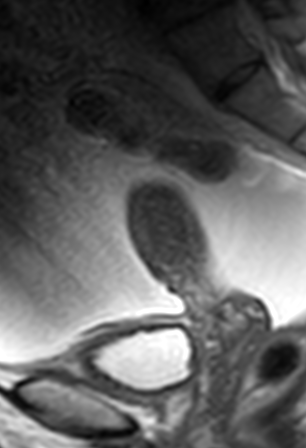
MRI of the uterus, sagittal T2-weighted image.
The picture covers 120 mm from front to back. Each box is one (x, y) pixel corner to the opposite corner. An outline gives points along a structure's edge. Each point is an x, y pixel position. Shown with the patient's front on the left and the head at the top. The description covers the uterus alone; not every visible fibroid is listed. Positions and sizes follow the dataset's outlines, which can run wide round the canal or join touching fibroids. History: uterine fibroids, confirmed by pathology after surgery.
The slice passes through the lateral part of the uterus, away from the endometrium.
The whole uterus lies at outline 142,179 165,179 175,185 206,236 208,259 204,267 186,275 173,290 165,288 142,265 129,242 125,192 131,183.